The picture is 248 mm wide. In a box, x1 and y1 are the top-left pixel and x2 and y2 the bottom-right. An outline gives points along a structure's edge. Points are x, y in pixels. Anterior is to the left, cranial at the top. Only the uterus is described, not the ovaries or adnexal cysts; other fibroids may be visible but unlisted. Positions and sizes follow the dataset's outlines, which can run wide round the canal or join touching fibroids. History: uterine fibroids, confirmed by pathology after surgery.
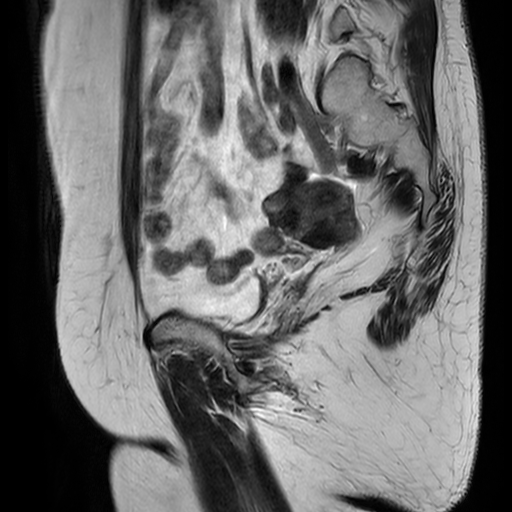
MRI of the pelvis, sagittal T2 slice, whole slice.
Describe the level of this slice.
The plane lies through the edge of the endometrial canal.
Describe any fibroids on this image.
Two fibroids are recorded on this image. Fibroid 1 at (321, 236): 1.9 x 1.4 cm, in the posterior body just above the isthmus. Fibroid 2 at (289, 219): 1.3 x 1.1 cm, intramural/subserosal. Both are T2 hypointense to the myometrium. This slice cuts fibroid 1 off-center.
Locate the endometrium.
Box x1=322 y1=193 x2=335 y2=200.